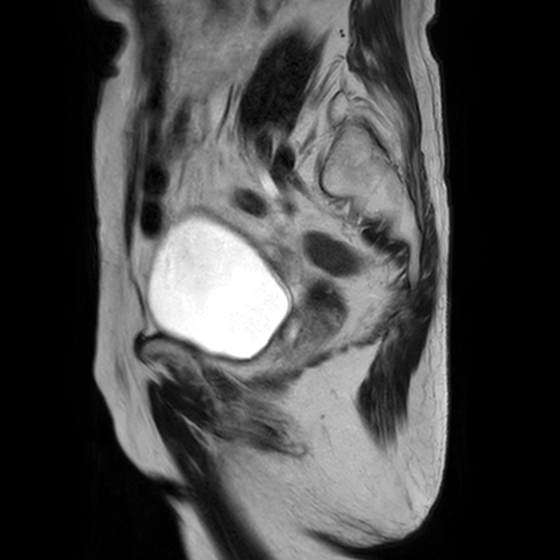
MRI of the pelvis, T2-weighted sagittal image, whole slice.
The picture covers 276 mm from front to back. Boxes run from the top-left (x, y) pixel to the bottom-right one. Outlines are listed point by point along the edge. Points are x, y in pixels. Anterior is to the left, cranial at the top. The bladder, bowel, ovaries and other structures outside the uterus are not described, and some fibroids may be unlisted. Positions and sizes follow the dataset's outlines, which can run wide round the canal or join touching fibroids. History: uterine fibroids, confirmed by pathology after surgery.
Findings: This image runs through the lateral part of the uterus, away from the endometrium. A leiomyoma measures 2.1 x 1.4 cm. It is larger on neighboring slices. On T2 it is hypointense relative to the myometrium.
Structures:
- Uterus: outline 317,277 329,280 341,292 348,307 339,329 330,339 300,347 297,343 305,320 300,311 298,294 305,281
- Leiomyoma: outline 320,283 324,283 336,293 341,300 343,312 333,309 316,310 309,304 307,298 309,289
Impression: Uterine leiomyoma, 2.1 x 1.4 cm in this plane.